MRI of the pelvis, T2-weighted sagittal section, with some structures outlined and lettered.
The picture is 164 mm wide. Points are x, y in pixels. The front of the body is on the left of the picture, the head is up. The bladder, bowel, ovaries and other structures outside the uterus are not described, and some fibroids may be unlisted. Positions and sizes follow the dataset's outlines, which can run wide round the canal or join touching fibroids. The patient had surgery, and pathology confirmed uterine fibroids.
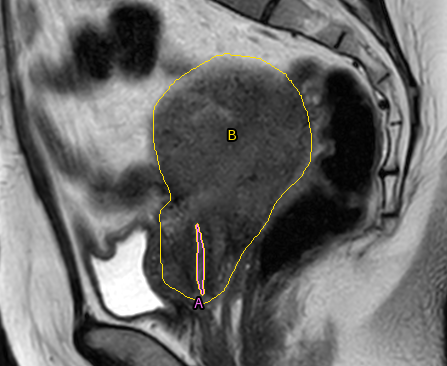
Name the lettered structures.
A: endocervical canal
B: myometrium and cervical stroma
This image runs through the cervix and its canal but beside the endometrium.